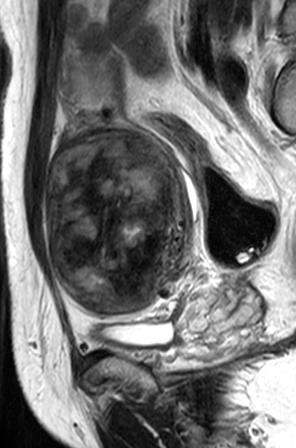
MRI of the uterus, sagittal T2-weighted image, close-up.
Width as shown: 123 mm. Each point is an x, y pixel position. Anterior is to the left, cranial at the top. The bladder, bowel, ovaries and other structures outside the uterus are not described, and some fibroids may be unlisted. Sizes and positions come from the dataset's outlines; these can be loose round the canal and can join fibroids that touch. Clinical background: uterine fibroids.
The plane lies through the lateral part of the uterus, away from the endometrium. An intramural/subserosal leiomyoma measures 76 x 57 mm. It is heterogeneous on T2, with areas of lower and higher signal.